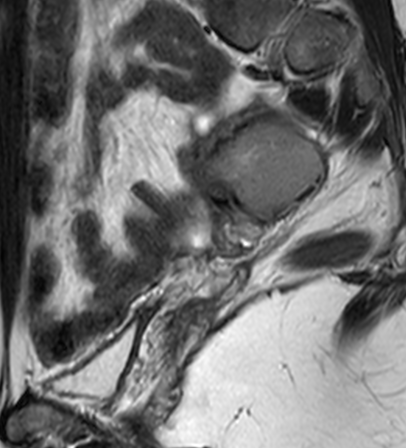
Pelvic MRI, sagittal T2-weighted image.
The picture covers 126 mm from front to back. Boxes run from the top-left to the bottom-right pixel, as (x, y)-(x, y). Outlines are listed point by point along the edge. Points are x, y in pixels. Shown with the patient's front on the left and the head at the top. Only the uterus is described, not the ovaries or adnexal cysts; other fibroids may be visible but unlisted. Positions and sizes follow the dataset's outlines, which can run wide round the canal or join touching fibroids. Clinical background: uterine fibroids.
The slice passes through a fibroid, away from the endometrium. A fibroid measures 3.8 x 3.2 cm.
The fibroid is seen at outline (263, 116) (288, 120) (312, 145) (320, 162) (313, 184) (268, 217) (256, 215) (231, 195) (212, 192) (198, 173) (200, 161) (217, 142) (231, 139) (237, 130).